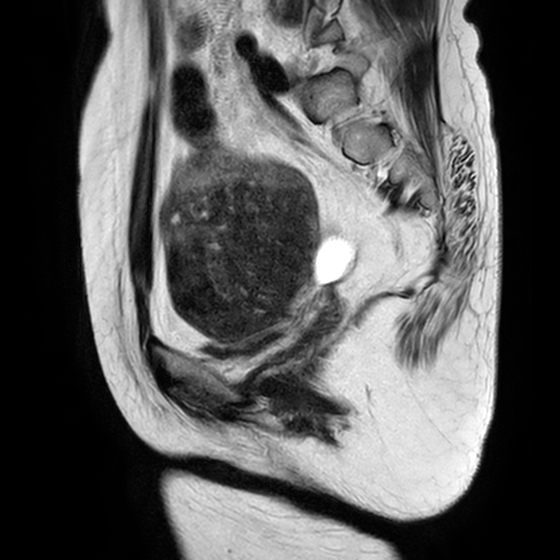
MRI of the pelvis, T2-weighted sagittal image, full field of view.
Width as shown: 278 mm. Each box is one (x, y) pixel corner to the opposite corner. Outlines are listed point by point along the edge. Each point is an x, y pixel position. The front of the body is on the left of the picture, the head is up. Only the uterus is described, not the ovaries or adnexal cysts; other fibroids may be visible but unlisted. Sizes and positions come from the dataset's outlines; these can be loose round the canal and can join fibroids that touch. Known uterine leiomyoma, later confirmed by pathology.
This image runs through the lateral part of the uterus. At least six fibroids are seen. Fibroid 1: 43 x 30 mm, intramural/subserosal, heterogeneous T2 signal. Fibroid 2: 34 x 19 mm, intramural, heterogeneous T2 signal. Fibroid 3: 22 x 19 mm, intramural. Fibroid 4: 25 x 15 mm, intramural, T2 hypointense to the myometrium. Fibroid 5: 20 x 13 mm, intramural/subserosal. Fibroid 6: 18 x 10 mm, T2 hypointense to the myometrium. Fibroid 1 lies mostly within the myometrium and has a subserosal part.
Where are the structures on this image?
The whole uterus lies at outline 207,149 273,158 294,172 315,201 315,251 295,304 272,326 231,340 193,326 175,311 166,288 159,225 167,187 186,157.
Fibroid 1 occupies outline 270,171 284,172 300,180 313,195 316,215 316,241 313,245 279,240 262,227 257,214 257,194.
Fibroid 2 occupies outline 218,187 227,190 232,195 236,213 232,221 224,225 208,223 181,225 171,222 173,214 180,206 196,202.
Fibroid 3 is seen at outline 284,253 300,255 307,267 306,280 298,289 286,296 278,290 270,273 276,258.
Fibroid 4 lies at outline 188,282 212,288 227,302 226,307 219,312 201,314 183,309 179,305 178,296.
Fibroid 5 lies at outline 228,315 244,317 249,322 248,327 239,337 234,339 221,339 211,331 211,327 215,322.
Fibroid 6 occupies outline 175,246 181,247 187,260 185,271 181,279 171,281 167,277 167,260 171,249.